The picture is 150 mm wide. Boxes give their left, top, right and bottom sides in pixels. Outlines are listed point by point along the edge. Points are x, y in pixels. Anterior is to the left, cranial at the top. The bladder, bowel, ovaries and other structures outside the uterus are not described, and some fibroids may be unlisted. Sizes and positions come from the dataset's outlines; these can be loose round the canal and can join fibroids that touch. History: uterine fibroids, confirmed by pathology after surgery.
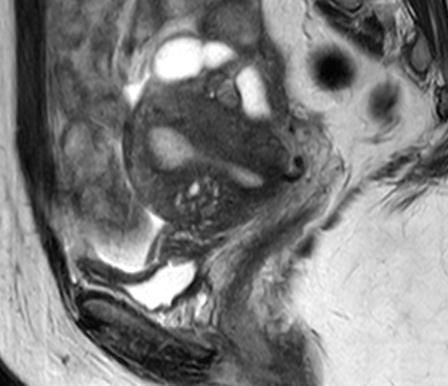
MRI of the uterus, T2-weighted sagittal image, close-up.
This image runs through the body of the uterus and its endometrium. A leiomyoma low in the anterior body, near the isthmus measures 22 x 18 mm. It is heterogeneous on T2, with areas of lower and higher signal. The endometrium is about 10 mm thick on this image.
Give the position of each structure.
The whole uterus occupies box left=125, top=94, right=293, bottom=232.
The endometrial canal lies at outline (157, 127) (173, 131) (200, 154) (234, 163) (261, 176) (262, 182) (255, 185) (242, 185) (219, 164) (200, 157) (189, 157) (170, 169) (162, 169) (156, 164) (149, 146) (149, 136) (151, 130).
The leiomyoma lies at box left=171, top=177, right=235, bottom=230.